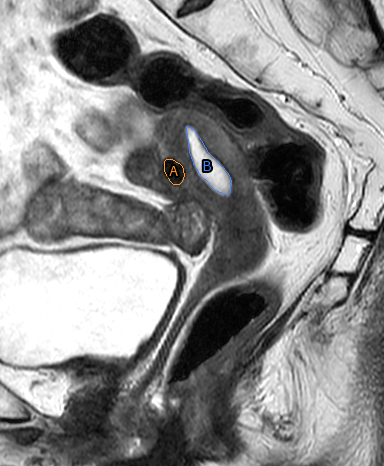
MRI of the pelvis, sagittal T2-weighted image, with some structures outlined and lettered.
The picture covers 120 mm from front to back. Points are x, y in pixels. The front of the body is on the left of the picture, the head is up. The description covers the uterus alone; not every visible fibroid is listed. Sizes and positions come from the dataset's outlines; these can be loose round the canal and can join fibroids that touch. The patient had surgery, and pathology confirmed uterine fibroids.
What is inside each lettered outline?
A: myoma
B: endometrial canal
The slice passes through the body of the uterus and its endometrium. There is a 9 x 6 mm intramural/subserosal myoma in the anterior uterine body at (174, 171).